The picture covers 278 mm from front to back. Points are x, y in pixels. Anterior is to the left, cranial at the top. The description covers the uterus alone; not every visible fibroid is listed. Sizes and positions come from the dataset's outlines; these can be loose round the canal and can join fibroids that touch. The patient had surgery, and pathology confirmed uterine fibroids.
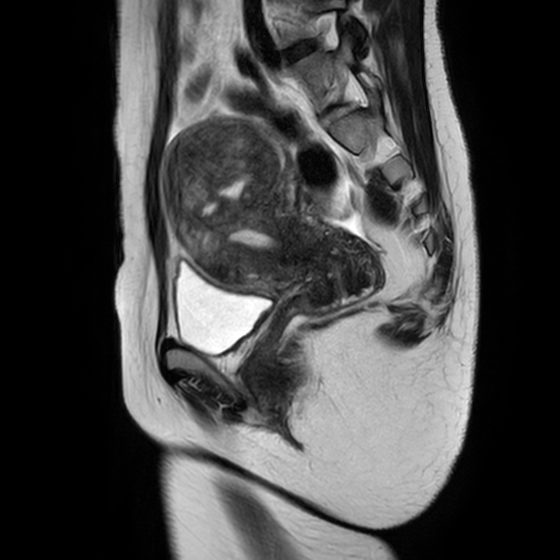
Pelvic MRI, T2-weighted sagittal image, whole slice.
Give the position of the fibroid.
(214, 176).
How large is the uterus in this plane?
In this plane the uterus measures 123 x 76 mm, fibroids included.
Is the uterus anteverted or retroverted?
The uterus lies anteverted.
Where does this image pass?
The plane lies along the endocervical canal and up the endometrial canal.